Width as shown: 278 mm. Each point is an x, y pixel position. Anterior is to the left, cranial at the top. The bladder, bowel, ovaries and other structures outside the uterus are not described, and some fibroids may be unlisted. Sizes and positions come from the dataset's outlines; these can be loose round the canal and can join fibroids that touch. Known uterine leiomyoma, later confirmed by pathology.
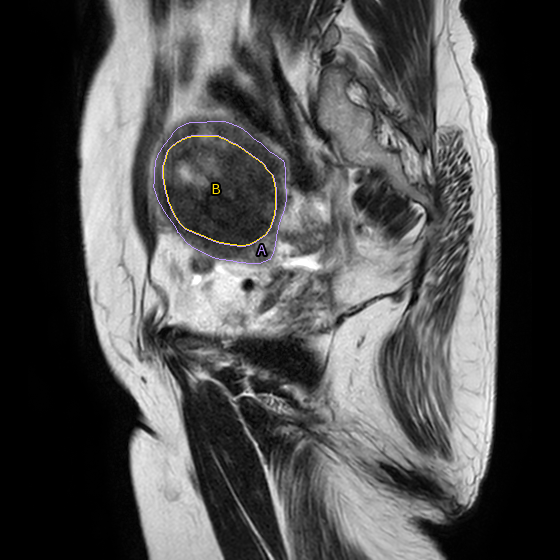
MRI of the pelvis, T2-weighted sagittal section, with some structures outlined and lettered.
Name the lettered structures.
A: myometrium
B: fibroid
The plane lies through the lateral part of the uterus. There is a 6.4 x 5.0 cm intramural fibroid. It reaches the serosa. It is heterogeneous on T2, with areas of lower and higher signal.